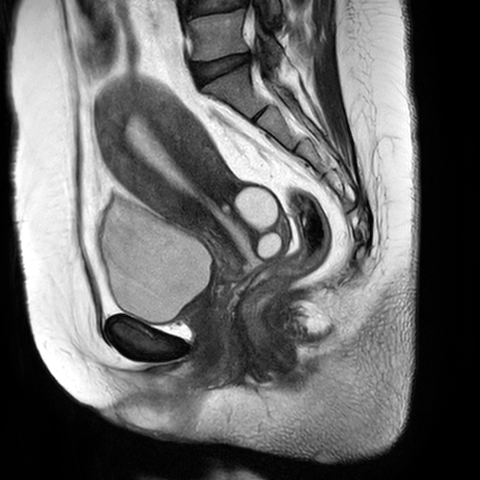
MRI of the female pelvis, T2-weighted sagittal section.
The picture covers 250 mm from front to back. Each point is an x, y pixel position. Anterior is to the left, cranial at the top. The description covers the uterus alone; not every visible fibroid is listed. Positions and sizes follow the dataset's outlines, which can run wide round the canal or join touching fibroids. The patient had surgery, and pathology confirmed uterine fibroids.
This image runs along the endocervical canal and up the endometrial canal. Anteverted uterus. The uterus is 13.1 x 5.6 cm on this image. The endometrium is about 11 mm thick on this image. At least three nabothian cysts are seen, the largest 2.6 cm.
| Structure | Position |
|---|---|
| myometrium | (185, 139) |
| endometrium | (140, 136) |
| nabothian cyst 1 | (258, 207) |
| nabothian cyst 2 | (269, 245) |
| nabothian cyst 3 | (226, 208) |